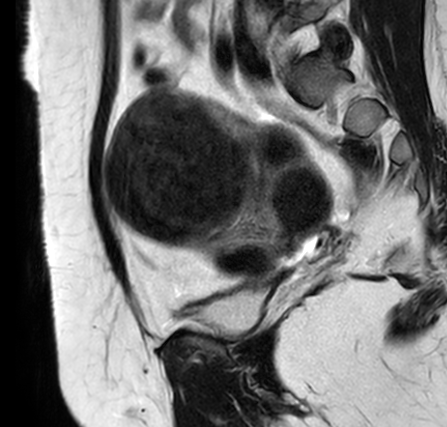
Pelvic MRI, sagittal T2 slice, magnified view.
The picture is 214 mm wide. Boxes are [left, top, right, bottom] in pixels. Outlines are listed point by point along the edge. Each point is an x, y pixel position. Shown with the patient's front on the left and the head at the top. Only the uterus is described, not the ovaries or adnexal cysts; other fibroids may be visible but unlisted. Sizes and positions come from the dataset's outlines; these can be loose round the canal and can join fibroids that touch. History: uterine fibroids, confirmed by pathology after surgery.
Level: through the lateral part of the uterus. At least four leiomyomas are seen. Leiomyoma 1: 76 x 68 mm. Leiomyoma 2: 32 x 29 mm. Leiomyoma 3: 22 x 20 mm, intramural/subserosal. Leiomyoma 4: 28 x 16 mm, intramural. All are T2 hypointense to the myometrium.
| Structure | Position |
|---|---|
| uterus with any fibroids | outline 156,90 196,94 255,123 284,125 305,142 323,170 333,192 329,219 296,253 285,256 276,271 263,279 223,276 197,250 145,235 128,226 115,208 108,196 107,156 116,121 137,97 |
| leiomyoma 1 | outline 156,90 188,92 200,99 235,137 246,166 242,205 235,221 208,238 182,246 128,226 108,196 107,156 116,121 137,97 |
| leiomyoma 2 | outline 291,168 307,168 320,178 327,205 323,222 296,232 286,229 280,219 274,194 277,177 |
| leiomyoma 3 | outline 265,125 284,125 296,136 297,155 285,165 272,167 266,162 259,141 |
| leiomyoma 4 | outline 246,243 252,243 265,251 270,260 271,268 259,274 252,271 233,274 221,268 216,263 218,254 225,253 |